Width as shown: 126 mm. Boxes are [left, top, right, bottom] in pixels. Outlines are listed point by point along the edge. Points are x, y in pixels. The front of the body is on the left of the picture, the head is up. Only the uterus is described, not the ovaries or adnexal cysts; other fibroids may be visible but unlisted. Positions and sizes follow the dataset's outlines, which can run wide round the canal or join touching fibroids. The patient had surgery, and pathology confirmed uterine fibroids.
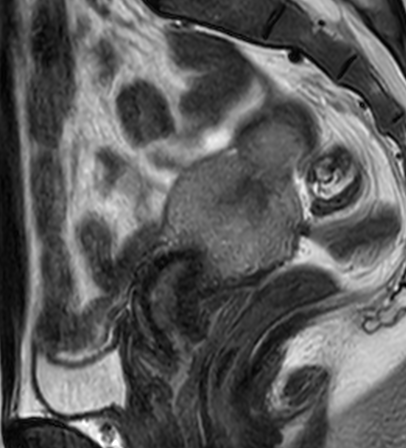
MRI of the uterus, sagittal T2 slice, close-up.
The slice passes through the cervix and its canal but beside the endometrium. There is a 25 x 21 mm leiomyoma. It is T2 isointense to the myometrium.
The whole uterus occupies outline 287,102 309,114 316,134 288,170 299,204 293,253 262,279 211,296 209,324 187,363 178,373 158,369 134,327 134,292 164,228 167,198 203,161 235,153 245,125.
The endocervical canal occupies outline 181,263 187,268 176,287 178,326 183,335 197,346 183,366 178,363 175,343 153,323 150,312 151,292 156,281 170,265.
Leiomyoma: outline 287,102 295,102 309,114 316,139 295,165 268,170 243,156 239,134 256,117.